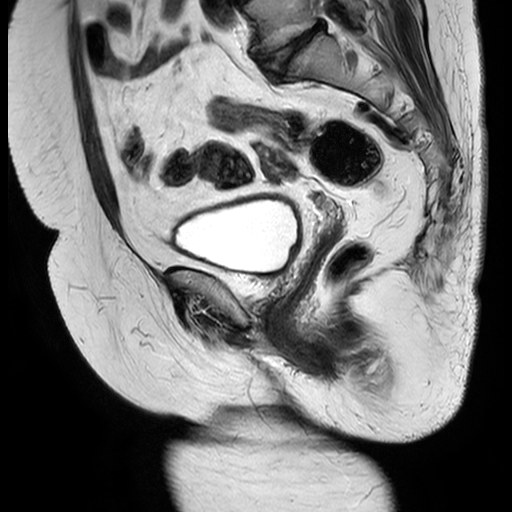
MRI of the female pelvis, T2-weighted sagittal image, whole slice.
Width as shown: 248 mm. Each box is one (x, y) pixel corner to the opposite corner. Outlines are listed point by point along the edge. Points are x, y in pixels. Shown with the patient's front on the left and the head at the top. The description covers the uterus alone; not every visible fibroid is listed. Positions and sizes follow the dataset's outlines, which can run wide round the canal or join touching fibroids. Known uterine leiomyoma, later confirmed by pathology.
The plane lies through the lateral part of the uterus.
The whole uterus lies at box (255, 146) to (299, 183).